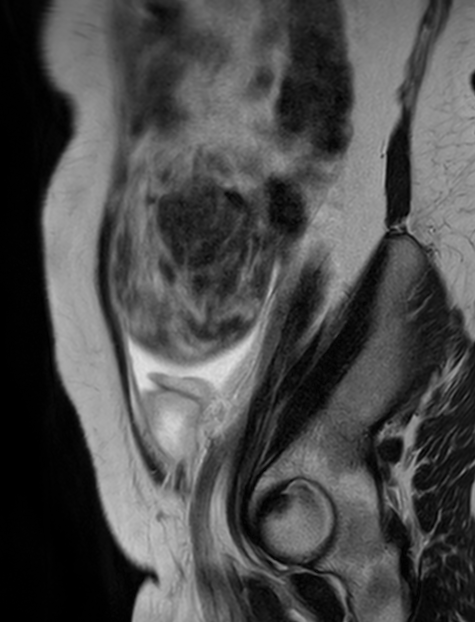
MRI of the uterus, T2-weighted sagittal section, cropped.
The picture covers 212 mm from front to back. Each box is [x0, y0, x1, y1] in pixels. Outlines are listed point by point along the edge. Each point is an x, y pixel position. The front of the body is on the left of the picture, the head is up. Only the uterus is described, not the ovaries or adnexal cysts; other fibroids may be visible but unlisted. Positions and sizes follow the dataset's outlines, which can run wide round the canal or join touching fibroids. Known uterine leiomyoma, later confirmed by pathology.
This image runs through a fibroid, away from the endometrium. A 101 x 71 mm fibroid is seen. It is heterogeneous on T2, with areas of lower and higher signal.
The fibroid lies at outline 185,139 229,142 257,152 274,237 273,259 254,317 228,348 200,362 174,361 137,338 122,318 114,290 113,256 130,190 159,151.